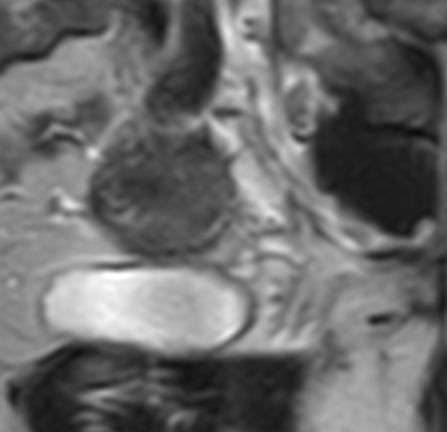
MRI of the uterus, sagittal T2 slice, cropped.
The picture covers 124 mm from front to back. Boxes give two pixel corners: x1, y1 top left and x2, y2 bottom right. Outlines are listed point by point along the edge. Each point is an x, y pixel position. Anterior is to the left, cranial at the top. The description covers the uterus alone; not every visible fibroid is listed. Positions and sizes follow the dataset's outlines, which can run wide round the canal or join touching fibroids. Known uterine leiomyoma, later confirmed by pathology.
Level: through the lateral part of the uterus.
The uterus is seen at outline 153,136 201,142 232,175 232,223 212,246 167,254 125,251 97,226 88,198 97,164 125,144.